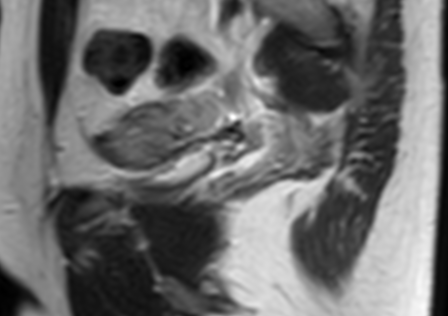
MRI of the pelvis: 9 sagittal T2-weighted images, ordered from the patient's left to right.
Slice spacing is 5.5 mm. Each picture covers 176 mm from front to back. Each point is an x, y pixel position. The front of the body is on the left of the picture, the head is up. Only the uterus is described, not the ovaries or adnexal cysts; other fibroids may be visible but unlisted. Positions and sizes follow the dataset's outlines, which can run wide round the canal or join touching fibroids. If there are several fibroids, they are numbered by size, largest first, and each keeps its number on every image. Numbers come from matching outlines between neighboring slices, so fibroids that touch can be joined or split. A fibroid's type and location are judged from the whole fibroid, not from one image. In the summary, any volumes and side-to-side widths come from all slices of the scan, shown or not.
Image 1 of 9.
The slice passes through the left lateral part of the uterus.
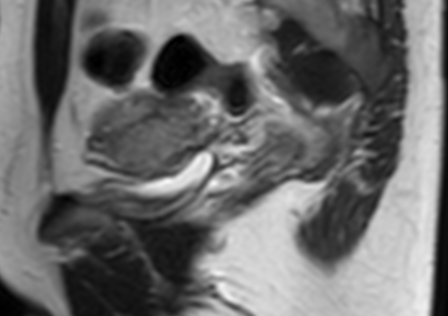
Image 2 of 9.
Level: through the left lateral part of the uterus.
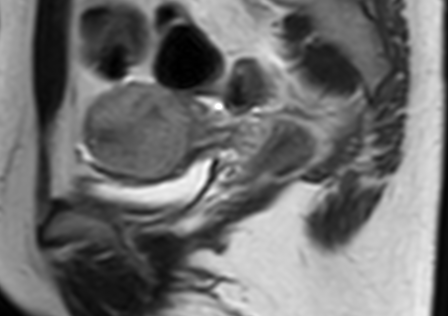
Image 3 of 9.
The slice passes through the left lateral part of the uterus, away from the endometrium.
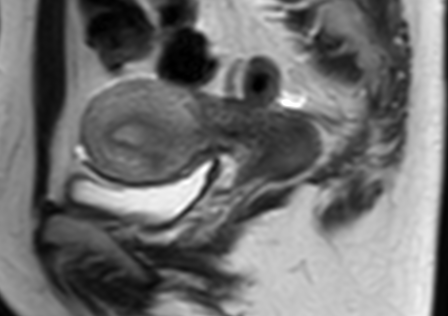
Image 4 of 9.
The slice passes through the endometrial canal.
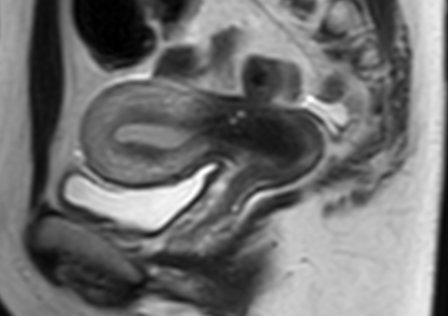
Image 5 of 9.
Level: through the body of the uterus and its endometrium. At least two nabothian cysts are seen, the largest 3 mm.
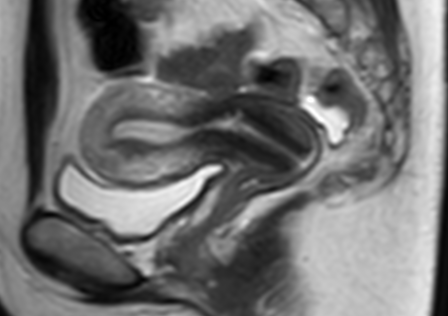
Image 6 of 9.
The slice passes along the endocervical canal and up the endometrial canal. In this plane the uterus measures 90 x 40 mm.
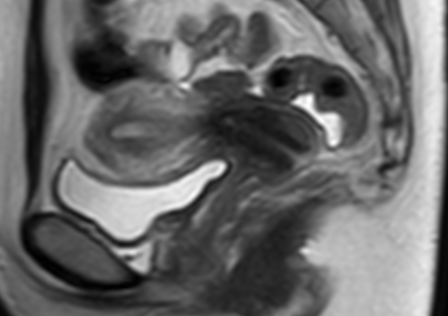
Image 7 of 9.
Level: along the endocervical canal and up the endometrial canal.
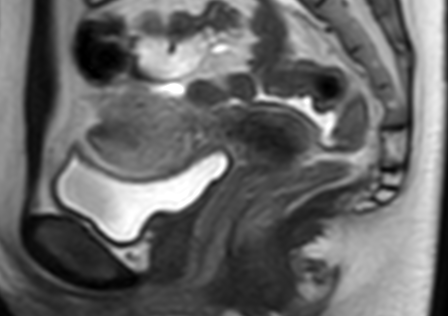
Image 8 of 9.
The slice passes through the right lateral part of the uterus. There is a 10 x 4 mm intramural/subserosal fibroid in the right lateral fundus at (95, 129).
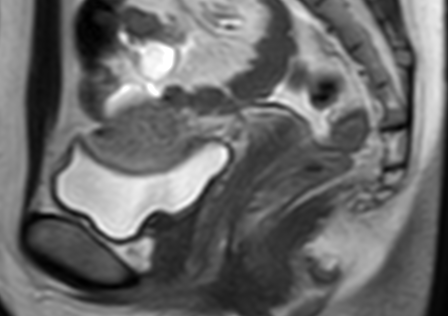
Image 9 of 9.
Level: through the right lateral part of the uterus. A 4 x 3 mm intramural/subserosal fibroid is seen in the right lateral fundus at (98, 133).
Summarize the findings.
- The uterus is anteverted.
- With any fibroids the uterus measures about 90 x 40 x 50 mm (two sagittal diameters x width) and 80 mL.
- One fibroid is recorded.
- The fibroid (image 8): 10 x 4 mm, intramural/subserosal, in the right lateral fundus.
- Nabothian cysts are present, up to 3 mm.